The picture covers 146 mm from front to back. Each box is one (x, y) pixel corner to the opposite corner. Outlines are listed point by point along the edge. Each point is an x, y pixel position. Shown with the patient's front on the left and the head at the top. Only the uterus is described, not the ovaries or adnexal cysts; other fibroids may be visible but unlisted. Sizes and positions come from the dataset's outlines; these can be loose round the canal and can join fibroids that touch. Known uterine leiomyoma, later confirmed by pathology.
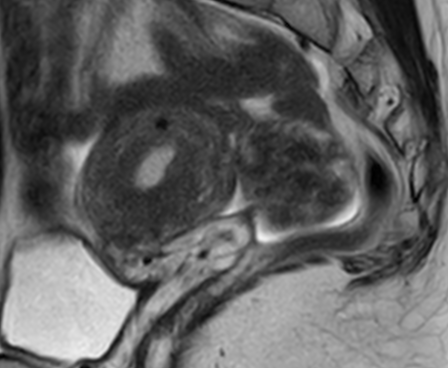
MRI of the pelvis, sagittal T2-weighted image, close-up.
The slice passes through the body of the uterus and its endometrium. There is a 4.1 x 3.5 cm subserosal fibroid off the posterior fundus. It is mostly exophytic. It has heterogeneous T2 signal.
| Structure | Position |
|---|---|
| uterus with any fibroids | outline 157,104 194,110 212,122 233,157 255,124 310,122 354,165 351,197 323,221 276,226 236,179 226,201 201,224 168,239 157,259 115,261 83,211 87,157 111,122 |
| endometrium | outline 162,143 171,147 172,156 153,185 137,185 137,168 147,154 |
| fibroid | outline 279,118 320,128 355,168 351,197 342,211 323,221 294,226 267,221 239,179 238,153 246,133 255,124 |